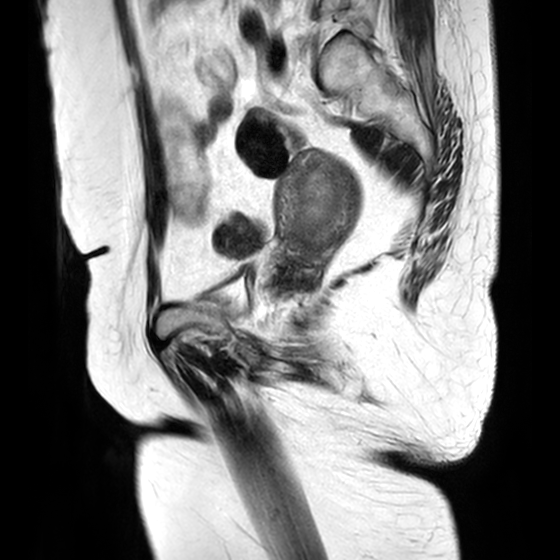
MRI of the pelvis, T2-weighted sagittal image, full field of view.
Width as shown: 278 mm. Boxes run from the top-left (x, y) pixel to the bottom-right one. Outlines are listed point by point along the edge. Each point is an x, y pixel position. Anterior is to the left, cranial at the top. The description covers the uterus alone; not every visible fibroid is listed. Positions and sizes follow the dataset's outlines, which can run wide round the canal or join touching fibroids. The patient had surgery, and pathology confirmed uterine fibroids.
The slice passes through the body of the uterus and its endometrium. The endometrium is about 7 mm thick on this image.
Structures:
- Uterus: box (269, 148) to (362, 294)
- Endometrial canal: box (302, 169) to (334, 227)